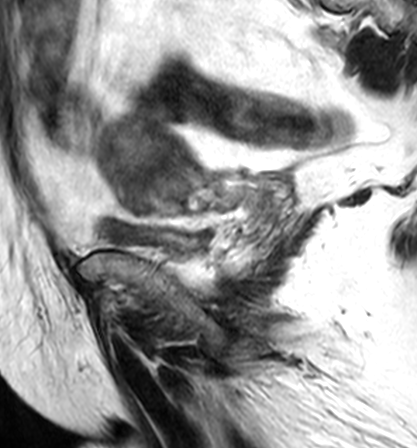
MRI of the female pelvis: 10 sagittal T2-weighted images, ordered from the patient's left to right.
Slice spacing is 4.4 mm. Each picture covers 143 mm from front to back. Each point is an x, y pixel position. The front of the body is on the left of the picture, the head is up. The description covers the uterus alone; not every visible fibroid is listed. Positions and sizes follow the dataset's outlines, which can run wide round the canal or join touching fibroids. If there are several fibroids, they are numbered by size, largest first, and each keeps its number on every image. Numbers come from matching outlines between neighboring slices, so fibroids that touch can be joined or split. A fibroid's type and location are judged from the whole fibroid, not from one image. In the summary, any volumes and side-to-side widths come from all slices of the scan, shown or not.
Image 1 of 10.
This image runs through the left lateral part of the uterus.
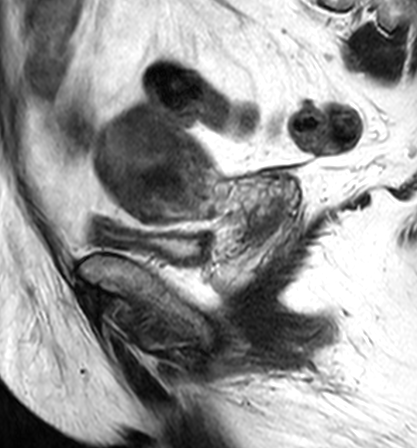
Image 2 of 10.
The slice passes through the left lateral part of the uterus. At least one leiomyoma is seen. Leiomyoma 1 at (168, 183): 1.7 x 1.1 cm, intramural, T2 hypointense to the myometrium.
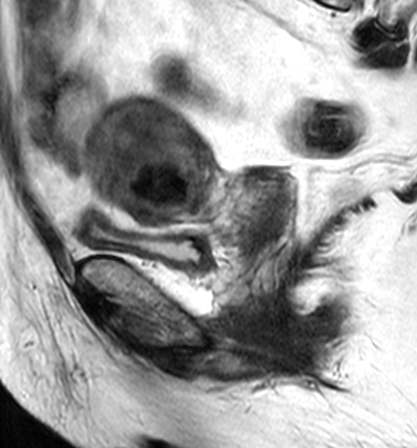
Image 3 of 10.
Level: through the left lateral part of the uterus, away from the endometrium. One leiomyoma is recorded on this image. Leiomyoma 1 at (161, 183): 2.1 x 1.5 cm, intramural, T2 hypointense to the myometrium.
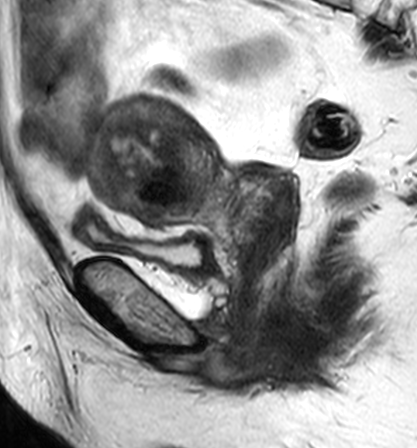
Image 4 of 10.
The plane lies through the myometrium, at the margin of the endometrial canal. One leiomyoma is recorded on this image. Leiomyoma 1 at (166, 185): 1.8 x 1.3 cm, intramural, T2 hypointense to the myometrium.
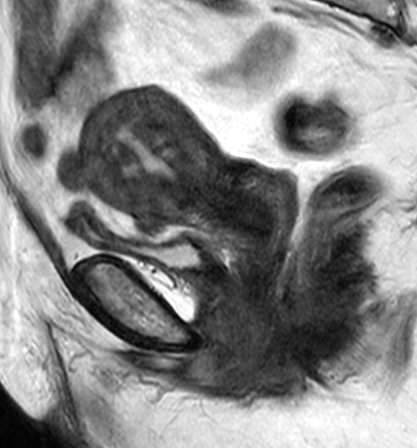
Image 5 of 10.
The plane lies through the body of the uterus and its endometrium. One leiomyoma is recorded on this image. Leiomyoma 3 at (148, 224): 1.2 x 0.8 cm, intramural/subserosal, in the anterior body just above the isthmus.
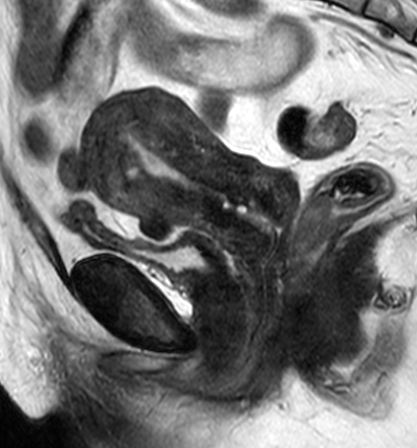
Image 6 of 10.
This image runs along the endocervical canal and up the endometrial canal. The uterus is 7.8 x 4.9 cm on this image, leiomyomas included. At least one leiomyoma is seen. Leiomyoma 3 at (157, 227): 1.2 x 1.0 cm, intramural/subserosal, in the anterior body just above the isthmus, T2 hypointense to the myometrium. Endometrial thickness is about 6 mm here. There are nabothian cysts, up to 4 mm.
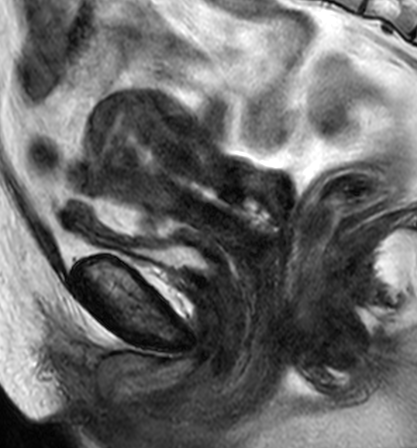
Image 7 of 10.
The slice passes along the endocervical canal and up the endometrial canal. In this plane the uterus measures 7.8 x 4.6 cm, leiomyomas included. One leiomyoma is recorded on this image. Leiomyoma 2 at (123, 161): 1.3 x 1.1 cm, submucosal, in the anterior body just below the fundus, T2 isointense to the myometrium. At least two nabothian cysts are seen, the largest 6 mm.
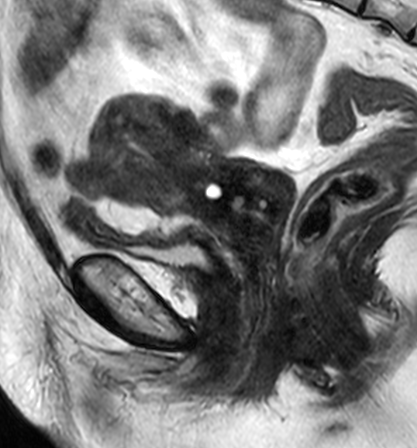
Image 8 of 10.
The slice passes through the endocervical canal and the edge of the endometrial canal. At least two nabothian cysts are seen, the largest 6 mm.
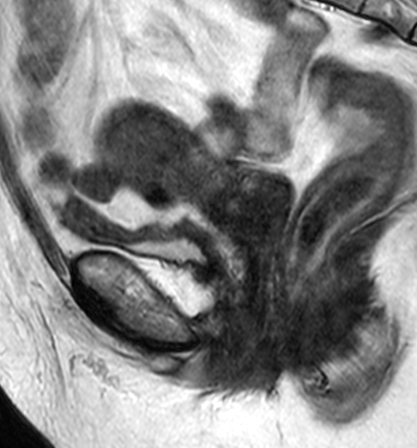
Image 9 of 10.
The plane lies through the myometrium beside the endometrial canal. At least one leiomyoma is seen. Leiomyoma 4 at (157, 197): 10 x 6 mm, intramural/subserosal, in the anterior body just above the isthmus.
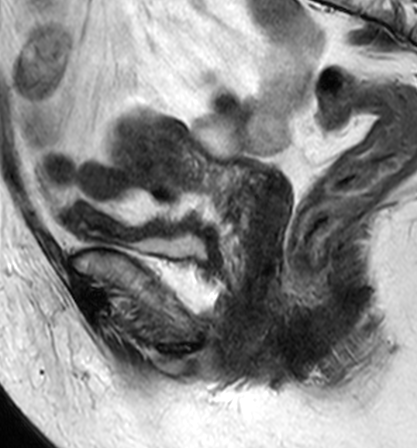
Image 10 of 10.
The plane lies through the right lateral part of the uterus. At least one leiomyoma is seen. Leiomyoma 4 at (162, 193): 8 x 5 mm, intramural/subserosal, in the anterior body just above the isthmus. Leiomyoma 4 bulges the serosal contour.
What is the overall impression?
- The uterus lies anteverted.
- Uterine size with any fibroids: about 7.8 x 4.9 x 4.4 cm, 90 mL.
- At least four leiomyomas are recorded.
- Leiomyoma 1, the largest (image 3): 2.1 x 1.5 cm, intramural, T2 hypointense to the myometrium.
- Leiomyoma 2 (image 7): 1.3 x 1.1 cm, submucosal, in the anterior body just below the fundus, T2 isointense to the myometrium.
- Leiomyoma 3 (image 6): 1.2 x 1.0 cm, intramural/subserosal, in the anterior body just above the isthmus, T2 hypointense to the myometrium.
- Nabothian cysts measure up to 6 mm.